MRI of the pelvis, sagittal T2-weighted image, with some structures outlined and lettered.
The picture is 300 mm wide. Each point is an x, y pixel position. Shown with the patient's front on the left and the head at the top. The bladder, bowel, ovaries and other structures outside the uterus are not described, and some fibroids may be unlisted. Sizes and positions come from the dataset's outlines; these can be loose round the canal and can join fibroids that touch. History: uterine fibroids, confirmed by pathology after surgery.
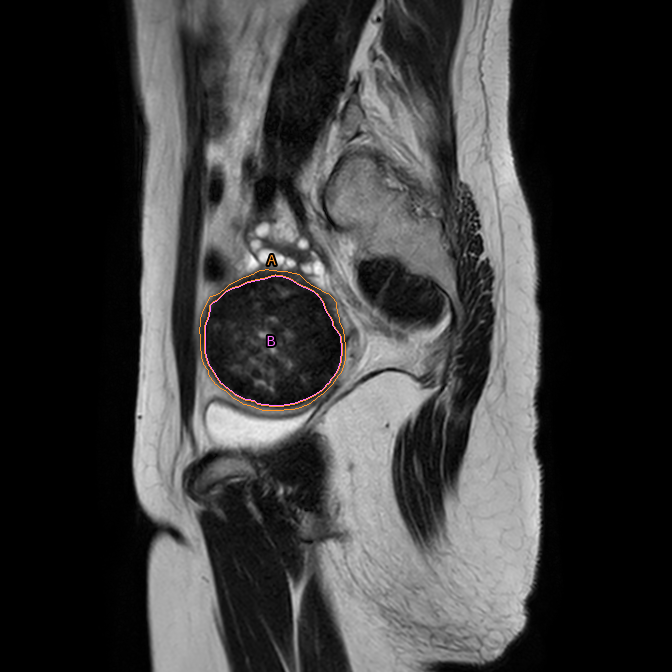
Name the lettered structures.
A: myometrium
B: fibroid
Level: through the lateral part of the uterus, away from the endometrium. There is a 64 x 57 mm intramural/subserosal fibroid. It has heterogeneous T2 signal.